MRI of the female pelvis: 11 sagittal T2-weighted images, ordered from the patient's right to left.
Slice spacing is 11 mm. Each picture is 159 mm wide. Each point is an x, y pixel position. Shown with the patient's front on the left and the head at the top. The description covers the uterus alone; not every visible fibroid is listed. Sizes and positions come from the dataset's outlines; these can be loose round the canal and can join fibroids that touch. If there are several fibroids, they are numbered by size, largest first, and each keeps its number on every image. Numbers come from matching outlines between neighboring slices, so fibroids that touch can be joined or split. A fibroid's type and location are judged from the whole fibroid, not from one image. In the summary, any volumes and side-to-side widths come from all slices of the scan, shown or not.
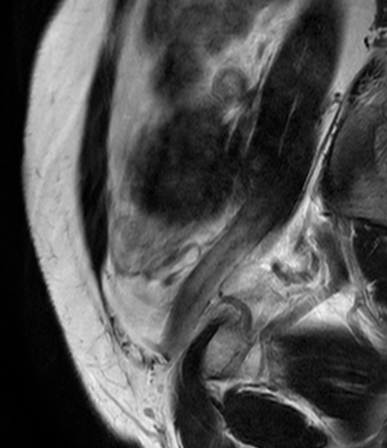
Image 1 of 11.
This image runs through fibroid tissue at the edge of the uterus. At least one fibroid is seen. Fibroid 1 at (187, 170): 52 x 41 mm, T2 hypointense to the myometrium.
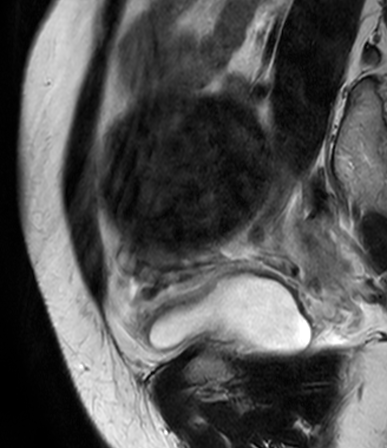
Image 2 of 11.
This image runs through the right lateral part of the uterus, away from the endometrium. At least one fibroid is seen. Fibroid 1 at (178, 171): 76 x 70 mm, T2 hypointense to the myometrium.
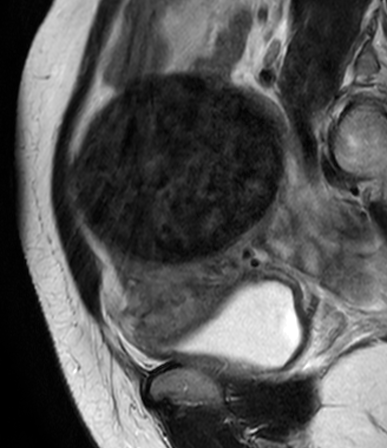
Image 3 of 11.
Level: through the right lateral part of the uterus. At least one fibroid is seen. Fibroid 1 at (177, 168): 89 x 76 mm, T2 hypointense to the myometrium.
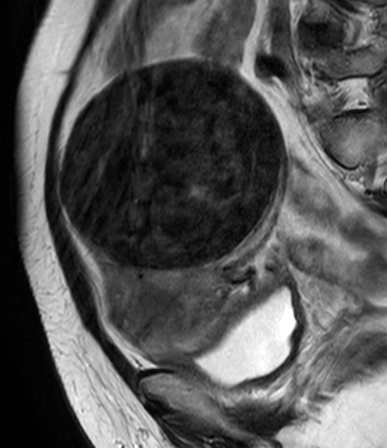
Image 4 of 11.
Level: through the right lateral part of the uterus, away from the endometrium. At least one fibroid is seen. Fibroid 1 at (172, 165): 96 x 87 mm, T2 hypointense to the myometrium.
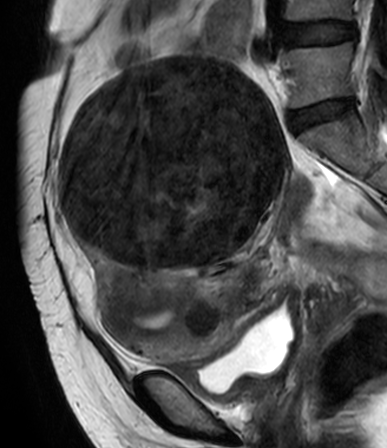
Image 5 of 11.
Level: through the endometrial canal. At least two fibroids are seen. Fibroid 1 at (177, 163): 98 x 88 mm. Fibroid 2 at (202, 320): 16 x 14 mm, intramural, in the anterior uterine body. Both are T2 hypointense to the myometrium.
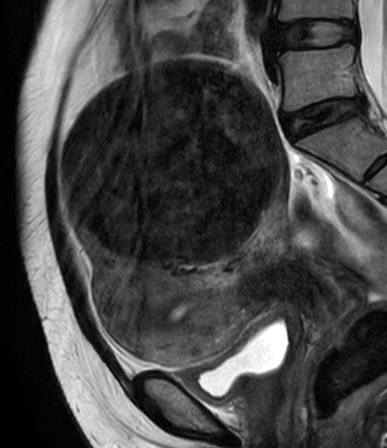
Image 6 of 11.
Level: along the endocervical canal and up the endometrial canal. One fibroid is recorded on this image. Fibroid 1 at (177, 162): 92 x 86 mm, T2 hypointense to the myometrium.
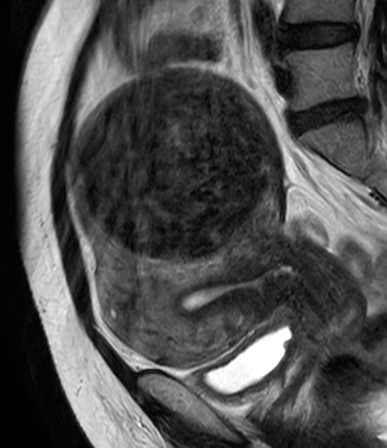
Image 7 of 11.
The slice passes through the body of the uterus and its endometrium. One fibroid is recorded on this image. Fibroid 1 at (175, 162): 84 x 82 mm, T2 hypointense to the myometrium.
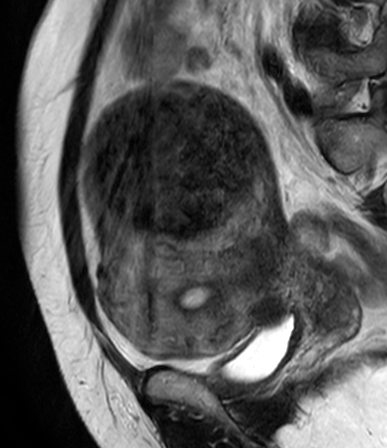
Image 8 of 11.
The slice passes through the endometrial canal. Two fibroids are recorded on this image. Fibroid 1 at (181, 165): 68 x 62 mm. Fibroid 3 at (267, 313): 15 x 12 mm, intramural/subserosal, low in the anterior body, near the isthmus. Both are T2 hypointense to the myometrium.
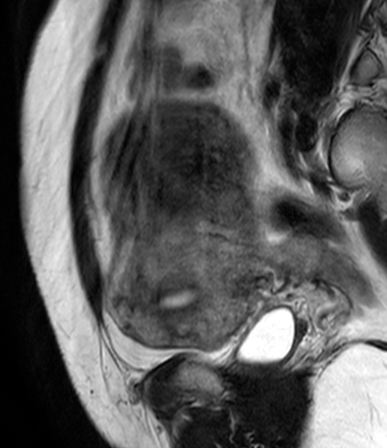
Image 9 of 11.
The plane lies through the body of the uterus and its endometrium. At least one fibroid is seen. Fibroid 1 at (185, 169): 41 x 38 mm, T2 hypointense to the myometrium.
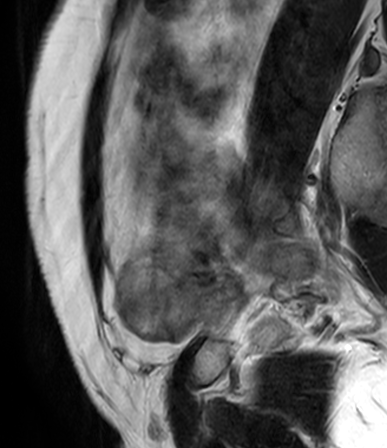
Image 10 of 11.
Level: through the left lateral part of the uterus.
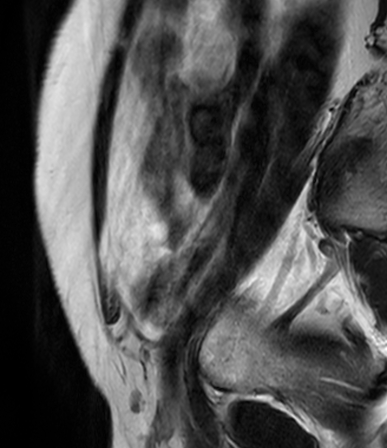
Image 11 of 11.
This image runs through the left lateral part of the uterus, away from the endometrium.
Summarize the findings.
- Uterine size with any fibroids: about 136 x 114 x 121 mm, 720 mL.
- There are at least three fibroids.
- Fibroid 1, the largest (image 5): 98 x 88 x 104 mm, T2 hypointense to the myometrium.
- Fibroid 2 (image 5): 16 x 14 mm, intramural, in the anterior uterine body, T2 hypointense to the myometrium.
- Fibroid 3 (image 8): 15 x 12 mm, intramural/subserosal, low in the anterior body, near the isthmus, T2 hypointense to the myometrium.
- The fibroids together take up about 433 mL.
- The diagnosis of leiomyoma was confirmed by pathology.